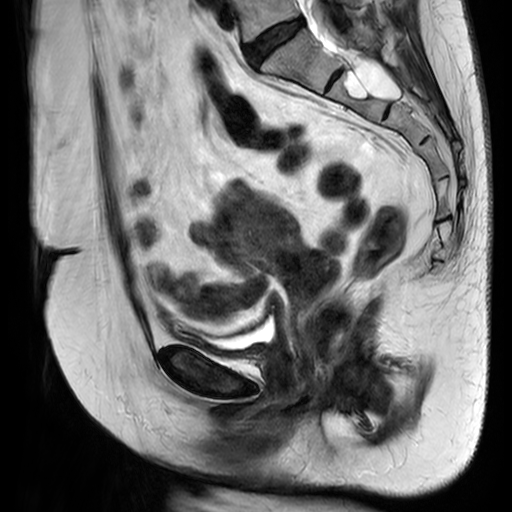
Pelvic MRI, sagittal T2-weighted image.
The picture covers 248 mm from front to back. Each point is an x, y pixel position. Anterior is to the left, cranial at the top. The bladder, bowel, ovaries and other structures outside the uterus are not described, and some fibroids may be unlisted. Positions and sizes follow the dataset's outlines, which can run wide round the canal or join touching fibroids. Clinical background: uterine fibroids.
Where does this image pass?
The plane lies through the myometrium, at the margin of the endometrial canal.
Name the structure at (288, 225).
Myoma.
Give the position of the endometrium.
(250, 232).
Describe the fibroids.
A 1.4 x 0.9 cm intramural/subserosal myoma is seen at (288, 225). It lies mostly within the myometrium and has a subserosal part. It is about isointense to the myometrium on T2.